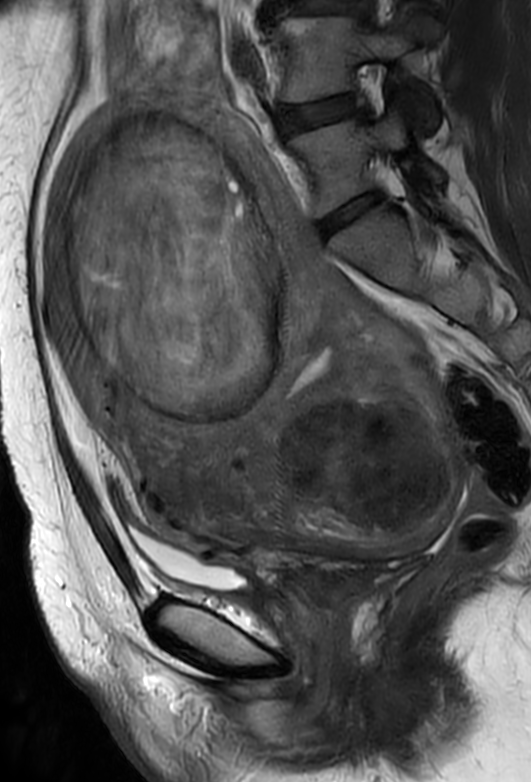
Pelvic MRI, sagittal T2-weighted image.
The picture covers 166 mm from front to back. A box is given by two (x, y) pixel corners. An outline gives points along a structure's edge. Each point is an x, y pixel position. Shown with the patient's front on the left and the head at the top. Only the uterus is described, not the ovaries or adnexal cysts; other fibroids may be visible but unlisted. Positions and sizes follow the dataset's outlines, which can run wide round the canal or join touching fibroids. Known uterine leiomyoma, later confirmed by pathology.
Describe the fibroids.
This slice shows at least two fibroids. Fibroid 1 at (178, 280): 101 x 66 mm, intramural. Fibroid 2 at (372, 468): 55 x 44 mm, in the posterior uterine body, T2 hypointense to the myometrium.
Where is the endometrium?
Outline (330, 347) (328, 368) (286, 402) (295, 381).
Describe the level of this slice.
Level: through the body of the uterus and its endometrium.